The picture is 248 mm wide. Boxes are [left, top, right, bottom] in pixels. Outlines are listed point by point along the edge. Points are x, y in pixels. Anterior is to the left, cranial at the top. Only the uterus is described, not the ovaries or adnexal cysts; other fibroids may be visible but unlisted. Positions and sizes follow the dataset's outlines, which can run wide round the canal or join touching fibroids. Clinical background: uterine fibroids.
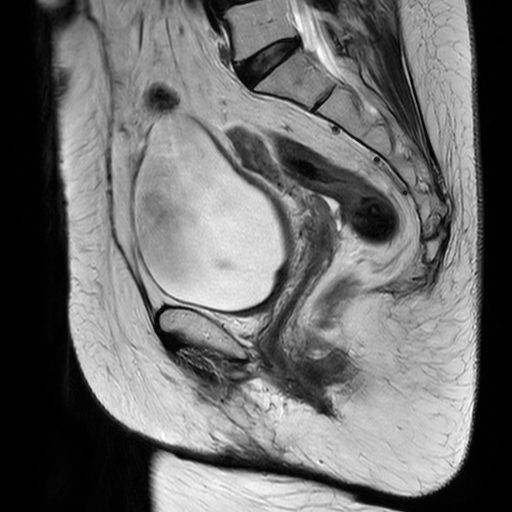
MRI of the female pelvis, T2-weighted sagittal section.
The plane lies through the lateral part of the uterus, away from the endometrium.
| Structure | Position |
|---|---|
| uterus with any fibroids | outline 237,126 247,127 261,138 269,155 279,169 280,188 261,173 243,165 238,151 225,132 227,129 |